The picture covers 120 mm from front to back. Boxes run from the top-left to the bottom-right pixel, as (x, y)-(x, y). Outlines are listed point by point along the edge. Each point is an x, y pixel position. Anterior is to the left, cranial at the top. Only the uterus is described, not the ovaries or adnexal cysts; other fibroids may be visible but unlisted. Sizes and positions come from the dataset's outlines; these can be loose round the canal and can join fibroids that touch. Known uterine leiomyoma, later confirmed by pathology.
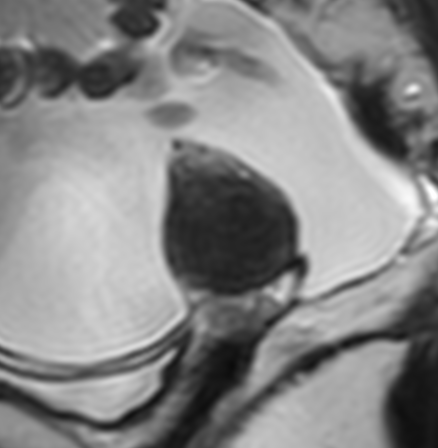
MRI of the uterus, T2-weighted sagittal section.
The slice passes through the lateral part of the uterus. An intramural fibroid measures 29 x 25 mm. It is T2 hypointense to the myometrium.
[{"name": "uterus", "at": "outline (175, 144) (200, 144) (238, 158) (282, 194) (293, 241) (285, 263) (266, 282) (244, 291) (211, 291) (188, 282) (172, 266) (164, 219) (175, 186)"}, {"name": "fibroid", "at": "outline (213, 194) (246, 194) (269, 202) (277, 211) (282, 224) (282, 246) (269, 269) (238, 277) (213, 277) (188, 260) (180, 241) (183, 216) (194, 202)"}]